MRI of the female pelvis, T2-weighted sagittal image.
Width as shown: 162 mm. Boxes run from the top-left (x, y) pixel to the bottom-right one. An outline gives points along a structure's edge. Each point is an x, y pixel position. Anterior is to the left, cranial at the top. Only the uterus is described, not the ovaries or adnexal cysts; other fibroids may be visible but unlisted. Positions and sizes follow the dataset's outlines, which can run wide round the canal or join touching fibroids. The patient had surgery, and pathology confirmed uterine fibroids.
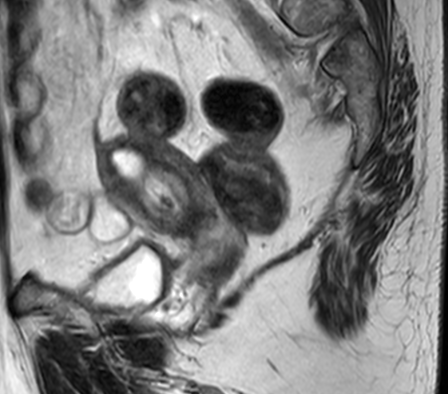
Level: through the endometrial canal. There is a 3.8 x 2.7 cm fibroid at the posterior isthmus. Endometrial thickness is about 8 mm here.
The whole uterus (part 1) occupies outline 116,135 151,138 195,163 223,143 262,149 286,179 285,215 270,234 260,234 221,205 215,223 191,238 157,234 131,217 102,181 98,147.
The whole uterus (part 2) lies at outline 229,246 235,246 238,249 238,261 226,284 211,285 199,276 199,272.
The endometrial canal occupies outline 116,150 133,150 179,181 186,203 178,217 165,218 150,211 135,183 115,166 112,153.
The fibroid is seen at outline 233,142 262,149 284,173 288,207 270,234 254,233 235,221 215,198 207,171 197,163 218,146.